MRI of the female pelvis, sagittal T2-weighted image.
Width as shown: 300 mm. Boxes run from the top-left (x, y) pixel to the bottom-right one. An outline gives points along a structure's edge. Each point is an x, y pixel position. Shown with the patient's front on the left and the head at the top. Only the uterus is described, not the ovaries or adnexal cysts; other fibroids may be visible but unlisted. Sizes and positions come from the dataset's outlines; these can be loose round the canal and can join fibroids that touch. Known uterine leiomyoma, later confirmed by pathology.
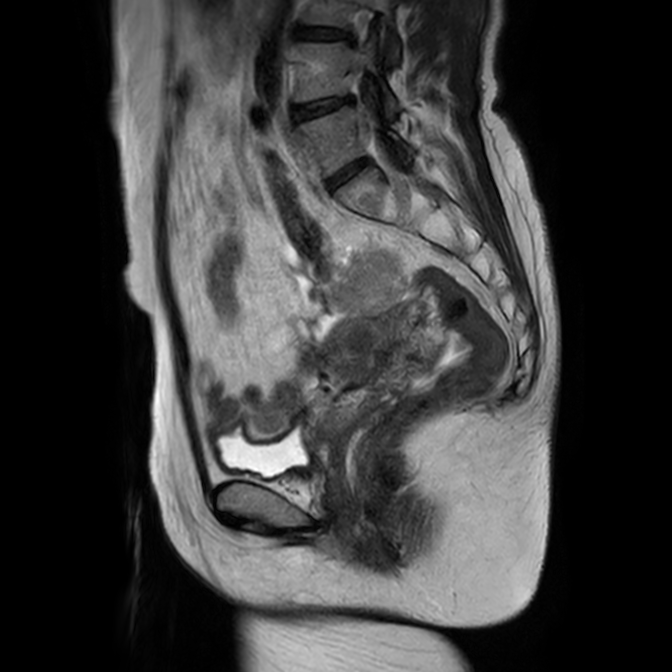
The plane lies through the lateral part of the uterus, away from the endometrium. This slice shows at least two myomas. Myoma 1: 3.8 x 3.2 cm, subserosal. Myoma 2: 3.6 x 3.2 cm, intramural/subserosal. More than half of myoma 1 projects beyond the myometrium.
[{"name": "uterus", "at": "box (304, 247) to (443, 458)"}, {"name": "myoma 1", "at": "box (333, 247) to (408, 316)"}, {"name": "myoma 2", "at": "box (318, 319) to (392, 384)"}]